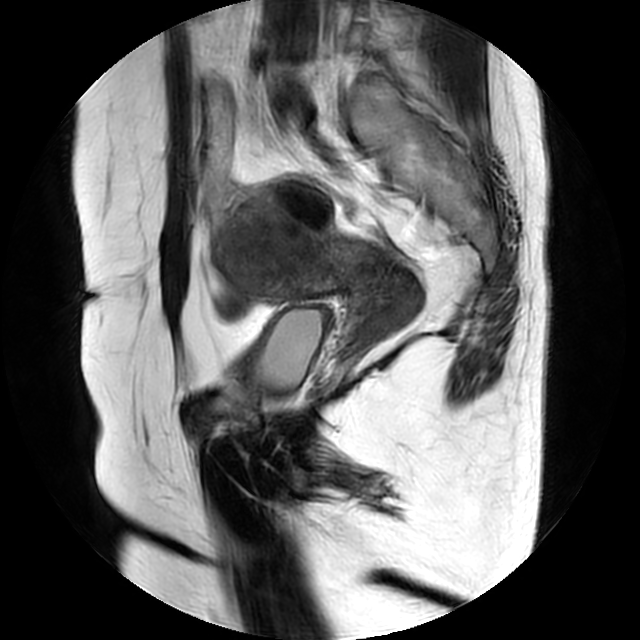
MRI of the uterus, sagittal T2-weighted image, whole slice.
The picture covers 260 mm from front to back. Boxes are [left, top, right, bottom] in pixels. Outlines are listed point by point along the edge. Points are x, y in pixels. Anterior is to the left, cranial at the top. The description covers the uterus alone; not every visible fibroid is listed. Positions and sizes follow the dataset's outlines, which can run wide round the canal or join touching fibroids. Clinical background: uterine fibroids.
This image runs through the lateral part of the uterus, away from the endometrium. At least two fibroids are seen. Fibroid 1: 2.5 x 1.4 cm, intramural/subserosal, T2 hypointense to the myometrium. Fibroid 2: 1.2 x 1.1 cm, intramural/subserosal, T2 isointense to the myometrium. Fibroid 1 lies mostly within the myometrium and has a subserosal part.
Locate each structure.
The whole uterus is seen at box [212, 181, 421, 323].
Fibroid 1 is seen at box [275, 188, 328, 231].
Fibroid 2 occupies box [217, 297, 244, 321].